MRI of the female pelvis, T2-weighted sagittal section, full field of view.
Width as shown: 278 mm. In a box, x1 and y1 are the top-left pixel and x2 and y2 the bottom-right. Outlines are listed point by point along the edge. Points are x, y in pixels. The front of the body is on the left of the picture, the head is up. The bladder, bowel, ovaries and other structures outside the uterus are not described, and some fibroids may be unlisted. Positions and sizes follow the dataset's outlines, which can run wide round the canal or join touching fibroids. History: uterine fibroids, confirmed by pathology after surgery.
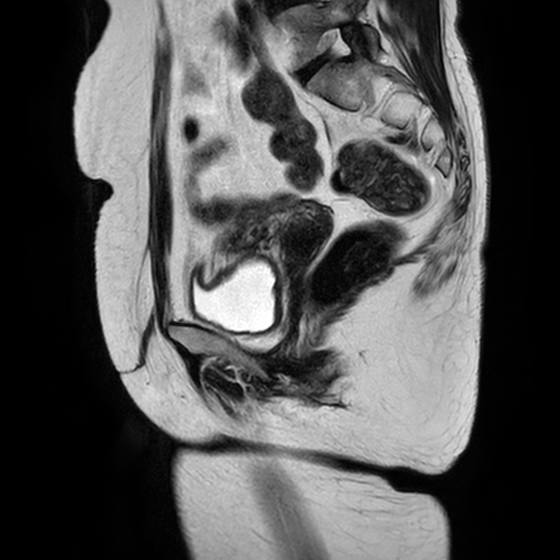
The plane lies through the cervix.
Cervix: outline 316,205 331,217 331,234 302,266 287,266 281,255 280,226 296,211.